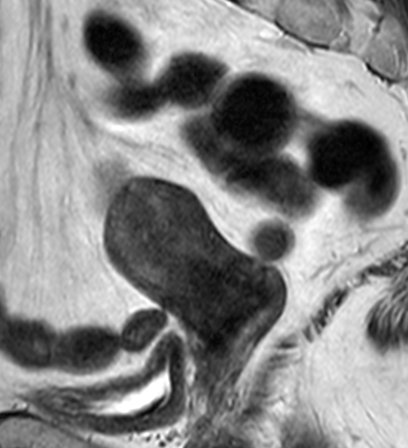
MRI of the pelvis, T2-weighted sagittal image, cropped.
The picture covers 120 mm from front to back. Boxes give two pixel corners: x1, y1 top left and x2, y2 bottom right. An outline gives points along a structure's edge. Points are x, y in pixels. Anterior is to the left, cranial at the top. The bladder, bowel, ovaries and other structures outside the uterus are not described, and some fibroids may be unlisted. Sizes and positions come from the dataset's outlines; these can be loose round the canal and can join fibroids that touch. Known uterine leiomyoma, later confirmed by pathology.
This image runs through the myometrium beside the endometrial canal.
Positions:
- Whole uterus: box x1=105 y1=176 x2=276 y2=353